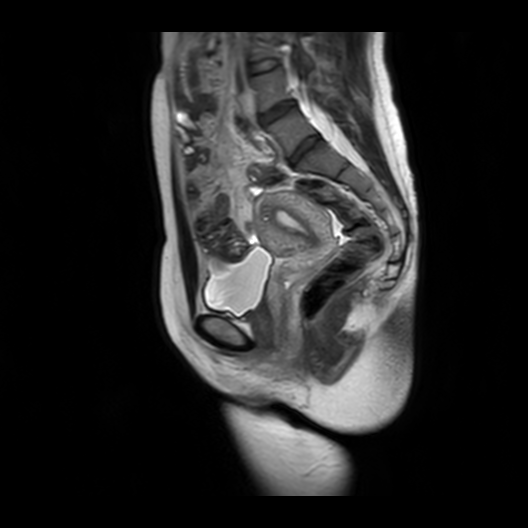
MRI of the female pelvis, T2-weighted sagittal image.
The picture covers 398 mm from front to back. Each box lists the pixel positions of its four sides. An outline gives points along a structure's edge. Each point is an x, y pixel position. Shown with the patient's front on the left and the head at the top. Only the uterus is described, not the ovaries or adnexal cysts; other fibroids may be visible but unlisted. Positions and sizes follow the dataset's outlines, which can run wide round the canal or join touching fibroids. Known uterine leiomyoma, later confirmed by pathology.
Findings: The slice passes through the body of the uterus and its endometrium. There is a 1.6 x 1.0 cm leiomyoma in the anterior fundus. It is T2 hypointense to the myometrium. The endometrium is about 7 mm thick on this image.
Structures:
- Uterus with any fibroids: box left=254, top=192, right=335, bottom=276
- Endometrium: outline (279, 210) (282, 210) (289, 215) (304, 230) (309, 233) (312, 237) (307, 236) (293, 227) (282, 226) (279, 224) (275, 217) (275, 214)
- Leiomyoma: box left=260, top=200, right=272, bottom=220
Impression: Uterine leiomyoma, 1.6 x 1.0 cm in this plane.